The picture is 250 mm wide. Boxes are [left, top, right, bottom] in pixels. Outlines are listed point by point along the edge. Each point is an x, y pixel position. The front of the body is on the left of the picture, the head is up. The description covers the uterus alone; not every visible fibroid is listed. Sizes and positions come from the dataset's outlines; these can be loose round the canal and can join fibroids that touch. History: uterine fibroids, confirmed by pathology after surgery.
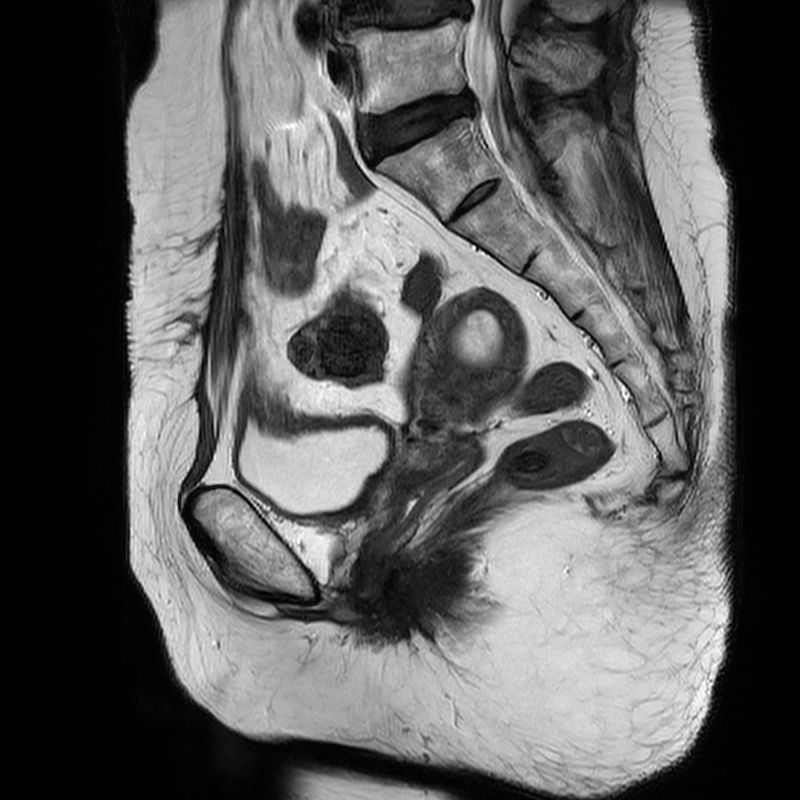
Pelvic MRI, sagittal T2 slice, whole slice.
The slice passes through the body of the uterus and its endometrium.
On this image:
- Uterus: outline 484,286 508,300 521,319 526,334 522,377 482,427 453,424 439,432 420,430 412,422 411,376 420,328 443,304
- Endometrial canal: outline 477,310 483,310 496,318 504,339 501,360 491,367 473,366 457,360 450,345 450,332 464,317